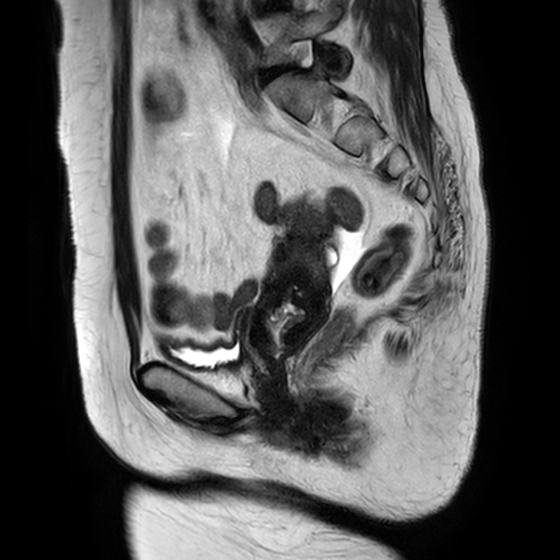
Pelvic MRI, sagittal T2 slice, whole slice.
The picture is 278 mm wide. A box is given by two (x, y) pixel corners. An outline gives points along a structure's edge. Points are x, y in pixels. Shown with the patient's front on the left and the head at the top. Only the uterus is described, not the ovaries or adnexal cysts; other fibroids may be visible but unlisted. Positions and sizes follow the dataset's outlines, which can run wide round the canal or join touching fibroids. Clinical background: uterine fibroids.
The slice passes through the endocervical canal, with the endometrium out of plane. At least two leiomyomas are seen. Leiomyoma 1 at (271, 282): 11 x 7 mm, intramural. Leiomyoma 2 at (278, 253): 9 x 7 mm, intramural.